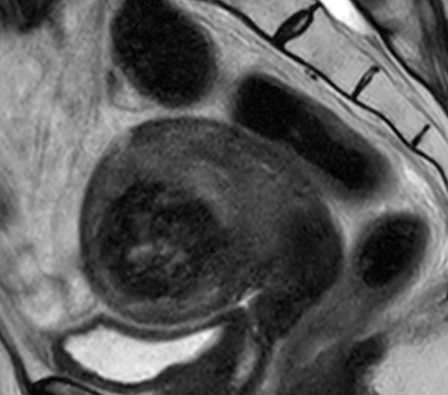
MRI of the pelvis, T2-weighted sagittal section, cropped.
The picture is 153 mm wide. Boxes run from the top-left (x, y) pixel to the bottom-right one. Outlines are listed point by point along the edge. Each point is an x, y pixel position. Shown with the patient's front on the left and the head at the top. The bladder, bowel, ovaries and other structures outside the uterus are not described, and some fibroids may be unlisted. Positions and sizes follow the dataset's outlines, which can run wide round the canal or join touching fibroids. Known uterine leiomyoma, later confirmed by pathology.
The slice passes through the lateral part of the uterus. A 43 x 40 mm fibroid is seen. It is hypointense to the myometrium on T2.
Structures:
- Uterus: outline 162,119 236,130 296,168 335,218 341,264 278,340 264,338 253,319 253,288 209,313 160,323 109,307 89,284 81,201 105,149
- Fibroid: outline 148,182 164,182 203,201 219,233 219,251 209,271 190,293 175,297 140,297 120,290 109,279 94,246 113,204 129,189